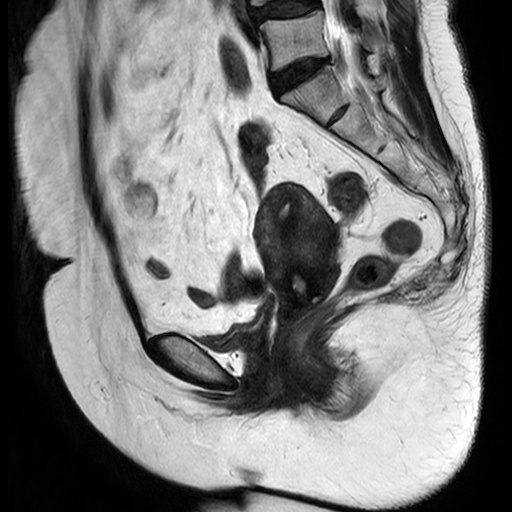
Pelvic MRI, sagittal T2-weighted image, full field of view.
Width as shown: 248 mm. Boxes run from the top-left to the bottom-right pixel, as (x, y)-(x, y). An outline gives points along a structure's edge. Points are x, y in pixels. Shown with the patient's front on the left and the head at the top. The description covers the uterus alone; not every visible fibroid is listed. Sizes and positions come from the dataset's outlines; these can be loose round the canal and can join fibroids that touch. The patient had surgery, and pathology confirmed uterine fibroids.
This image runs through the endocervical canal and the edge of the endometrial canal. A 12 x 11 mm intramural leiomyoma is seen in the posterior uterine body. It is about isointense to the myometrium on T2.
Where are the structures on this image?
Whole uterus: outline (283, 183) (307, 192) (332, 222) (337, 236) (325, 289) (289, 322) (277, 315) (278, 294) (267, 279) (253, 233) (265, 195).
The endocervical canal is seen at box (293, 276)-(304, 294).
The endometrium lies at box (279, 204)-(288, 217).
Leiomyoma: outline (318, 221) (325, 222) (331, 230) (330, 236) (322, 242) (313, 241) (309, 235) (310, 226).